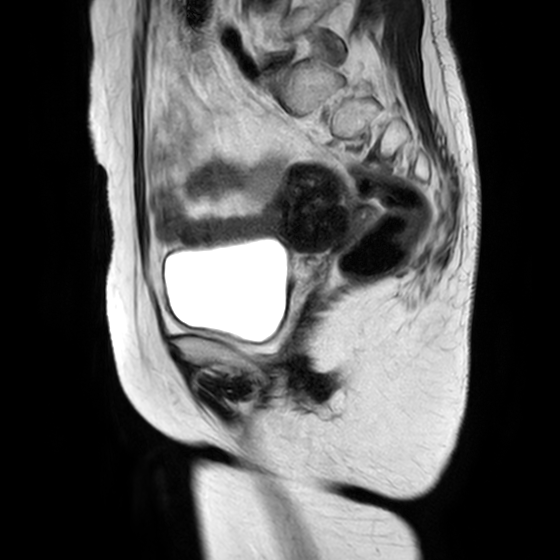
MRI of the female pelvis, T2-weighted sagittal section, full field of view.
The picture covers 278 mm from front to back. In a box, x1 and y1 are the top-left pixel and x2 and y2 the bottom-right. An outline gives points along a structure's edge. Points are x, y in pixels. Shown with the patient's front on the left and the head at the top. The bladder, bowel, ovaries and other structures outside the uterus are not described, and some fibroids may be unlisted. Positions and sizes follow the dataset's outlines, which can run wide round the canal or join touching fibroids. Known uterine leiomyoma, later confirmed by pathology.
The slice passes through the lateral part of the uterus, away from the endometrium. A 48 x 35 mm fibroid is seen. It is hypointense to the myometrium on T2.
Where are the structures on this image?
The whole uterus is seen at box x1=281 y1=162 x2=376 y2=254.
The fibroid occupies box x1=281 y1=162 x2=347 y2=254.